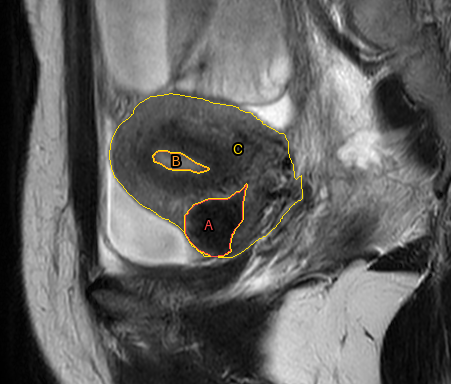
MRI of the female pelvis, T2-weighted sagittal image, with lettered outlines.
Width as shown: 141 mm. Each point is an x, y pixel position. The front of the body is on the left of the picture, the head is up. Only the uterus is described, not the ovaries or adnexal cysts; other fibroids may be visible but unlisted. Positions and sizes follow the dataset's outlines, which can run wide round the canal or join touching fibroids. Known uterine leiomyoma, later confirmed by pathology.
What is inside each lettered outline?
A: fibroid
B: endometrium
C: myometrium
The slice passes through the body of the uterus and its endometrium. There is a 26 x 18 mm intramural fibroid in the anterior body just above the isthmus at (209, 225). It reaches the serosa. On T2 it is hypointense relative to the myometrium.